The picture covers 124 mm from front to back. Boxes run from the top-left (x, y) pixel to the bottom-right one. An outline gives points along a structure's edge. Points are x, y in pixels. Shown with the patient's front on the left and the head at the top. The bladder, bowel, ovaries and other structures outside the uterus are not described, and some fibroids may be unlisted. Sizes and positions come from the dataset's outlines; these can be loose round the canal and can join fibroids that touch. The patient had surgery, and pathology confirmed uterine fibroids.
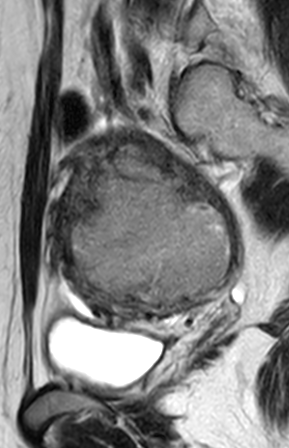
MRI of the pelvis, T2-weighted sagittal section, magnified view.
Findings: This image runs through the lateral part of the uterus. There is an 82 x 63 mm fibroid. It has intermediate T2 signal.
Impression: Uterine fibroid, 82 x 63 mm in this plane.